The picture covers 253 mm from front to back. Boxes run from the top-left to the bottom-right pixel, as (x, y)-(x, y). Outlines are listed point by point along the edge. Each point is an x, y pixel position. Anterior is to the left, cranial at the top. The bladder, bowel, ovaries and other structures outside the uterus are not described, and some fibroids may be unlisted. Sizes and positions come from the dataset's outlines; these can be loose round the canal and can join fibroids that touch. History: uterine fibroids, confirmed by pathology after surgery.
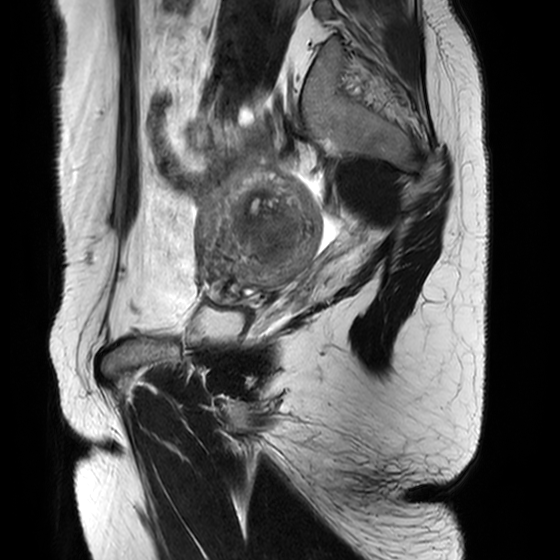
MRI of the uterus, sagittal T2 slice, full field of view.
The plane lies through the edge of the endometrial canal. A 2.7 x 1.7 cm intramural myoma is seen in the posterior body just below the fundus. On T2 it is hypointense relative to the myometrium.
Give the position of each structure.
The uterus occupies outline (254, 164) (282, 166) (304, 183) (321, 214) (322, 237) (310, 261) (284, 282) (217, 299) (200, 285) (194, 213) (223, 176).
The endometrium occupies box (251, 198)-(258, 212).
The myoma is seen at outline (291, 208) (296, 209) (301, 219) (298, 239) (278, 260) (270, 260) (260, 255) (256, 242) (259, 232) (273, 216).